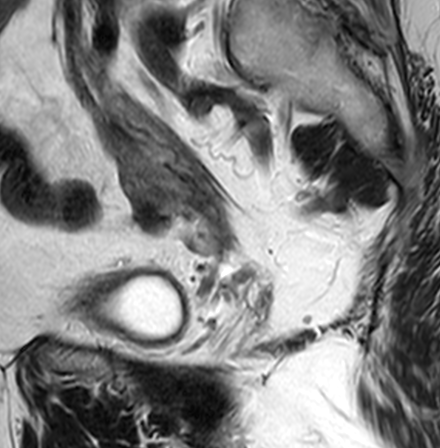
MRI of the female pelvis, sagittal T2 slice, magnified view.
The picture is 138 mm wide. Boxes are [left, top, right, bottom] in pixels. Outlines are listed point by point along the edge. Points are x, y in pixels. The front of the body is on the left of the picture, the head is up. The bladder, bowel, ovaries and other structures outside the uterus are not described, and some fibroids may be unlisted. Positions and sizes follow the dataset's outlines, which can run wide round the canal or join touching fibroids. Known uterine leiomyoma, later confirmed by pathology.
The plane lies through the lateral part of the uterus, away from the endometrium.
[{"name": "whole uterus", "at": "outline 139,149 164,150 193,166 210,184 221,210 209,215 158,215 135,207 119,178 124,159"}]